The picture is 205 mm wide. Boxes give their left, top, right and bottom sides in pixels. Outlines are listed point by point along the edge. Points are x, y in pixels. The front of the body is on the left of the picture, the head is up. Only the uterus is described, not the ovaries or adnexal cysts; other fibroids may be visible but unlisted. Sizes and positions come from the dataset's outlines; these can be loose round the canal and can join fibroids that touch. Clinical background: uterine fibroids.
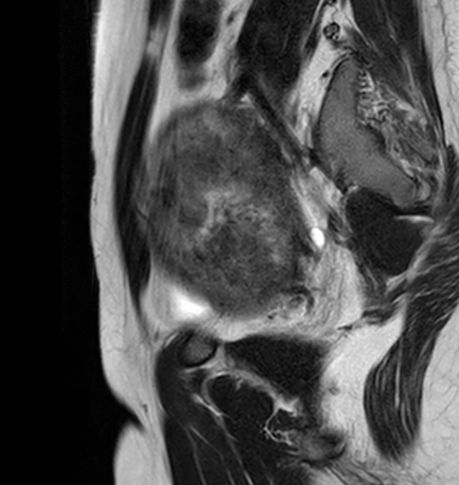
MRI of the female pelvis, T2-weighted sagittal section, magnified view.
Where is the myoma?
Box left=151, top=143, right=287, bottom=292.
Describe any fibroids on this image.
There is a 74 x 58 mm myoma. It has heterogeneous T2 signal.
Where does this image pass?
This image runs through the lateral part of the uterus.